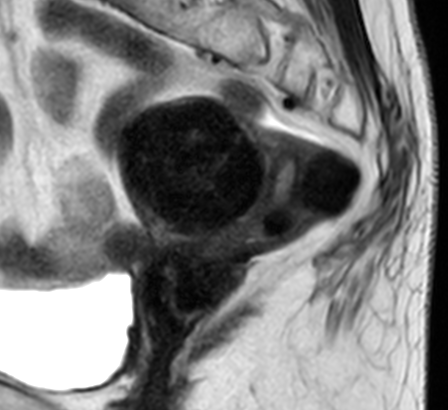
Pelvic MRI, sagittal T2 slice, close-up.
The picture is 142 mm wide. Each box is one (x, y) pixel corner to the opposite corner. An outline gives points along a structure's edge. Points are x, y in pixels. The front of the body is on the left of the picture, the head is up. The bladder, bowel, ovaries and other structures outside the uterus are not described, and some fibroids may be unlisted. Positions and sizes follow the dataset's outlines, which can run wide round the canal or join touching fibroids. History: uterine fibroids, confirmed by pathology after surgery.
Level: along the endocervical canal and up the endometrial canal. The uterus is 85 x 65 mm on this image, fibroids included. This slice shows at least three fibroids. Fibroid 1: 49 x 44 mm, in the anterior body just above the isthmus. Fibroid 2: 21 x 18 mm, in the posterior fundus. Fibroid 3: 11 x 7 mm, in the posterior body. All are hypointense to the myometrium on T2.
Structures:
- Uterus: box (117, 97) to (359, 340)
- Endocervical canal: outline 166,270 171,270 176,274 176,304 182,312 191,315 187,320 174,312 165,296 163,291 168,282
- Endometrial canal: box (276, 161) to (293, 201)
- Fibroid 1: box (117, 97) to (262, 235)
- Fibroid 2: box (302, 152) to (359, 215)
- Fibroid 3: box (263, 211) to (293, 235)